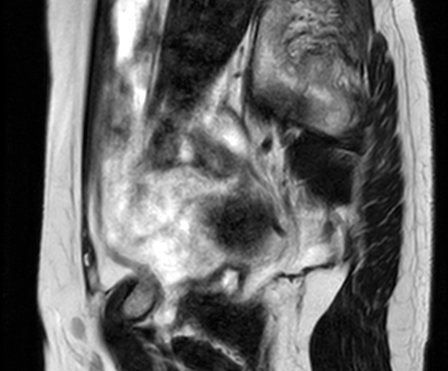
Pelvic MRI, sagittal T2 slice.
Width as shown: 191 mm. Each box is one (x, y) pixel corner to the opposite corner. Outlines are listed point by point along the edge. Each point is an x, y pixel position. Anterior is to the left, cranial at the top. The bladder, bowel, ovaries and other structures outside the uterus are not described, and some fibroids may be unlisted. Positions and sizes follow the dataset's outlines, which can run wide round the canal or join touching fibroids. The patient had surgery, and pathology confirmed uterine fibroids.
Level: through fibroid tissue at the edge of the uterus. A 3.0 x 2.8 cm fibroid is seen. It has heterogeneous T2 signal.
The fibroid is seen at outline 232,191 259,192 266,196 275,208 270,234 266,241 256,248 226,248 210,234 209,217 213,203 223,193.